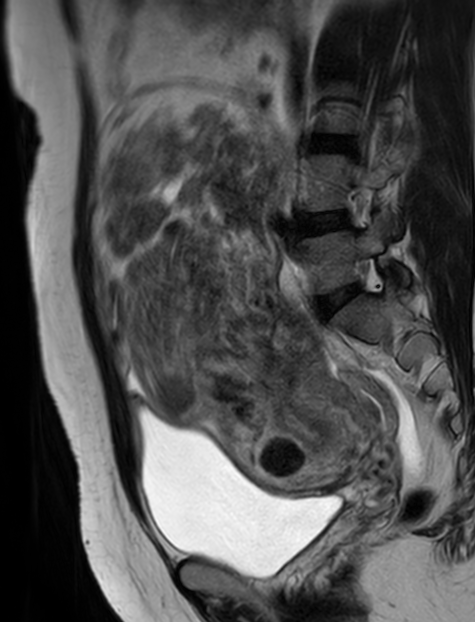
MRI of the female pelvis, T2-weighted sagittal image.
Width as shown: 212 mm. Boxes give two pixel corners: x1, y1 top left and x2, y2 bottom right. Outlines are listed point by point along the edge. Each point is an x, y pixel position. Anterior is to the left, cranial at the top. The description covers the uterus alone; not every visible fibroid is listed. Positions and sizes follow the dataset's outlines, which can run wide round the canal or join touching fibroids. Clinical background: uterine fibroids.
The slice passes through the endometrial canal. Two leiomyomas are recorded on this image. Leiomyoma 1: 18.2 x 9.7 cm, subserosal, off the fundus, heterogeneous T2 signal. Leiomyoma 2: 2.0 x 1.9 cm, intramural, in the anterior body, T2 hypointense to the myometrium.
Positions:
- Uterus with any fibroids: box x1=90 y1=75 x2=369 y2=489
- Endometrial canal: outline 289,414 294,415 307,429 317,433 315,439 318,442 307,440 299,431 287,425 285,416
- Leiomyoma 1: outline 185,75 245,91 270,119 281,154 267,214 280,259 277,282 319,340 318,349 296,365 264,404 255,472 207,425 173,421 143,394 126,392 98,299 90,218 101,127 109,110 144,82
- Leiomyoma 2: outline 274,436 289,439 300,447 304,462 294,472 274,476 260,467 260,453